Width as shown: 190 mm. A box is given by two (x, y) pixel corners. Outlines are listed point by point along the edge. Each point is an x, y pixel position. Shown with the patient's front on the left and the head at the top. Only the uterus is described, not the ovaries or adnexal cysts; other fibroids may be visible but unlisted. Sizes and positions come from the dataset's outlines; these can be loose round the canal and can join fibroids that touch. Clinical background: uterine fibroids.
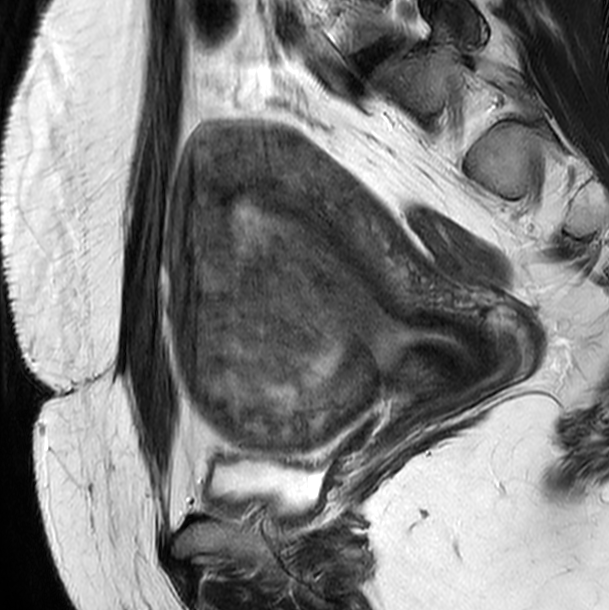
MRI of the uterus, T2-weighted sagittal section, cropped.
Level: through the endometrial and endocervical canals. There is a 43 x 38 mm fibroid low in the anterior body, near the isthmus. It is larger on neighboring slices.